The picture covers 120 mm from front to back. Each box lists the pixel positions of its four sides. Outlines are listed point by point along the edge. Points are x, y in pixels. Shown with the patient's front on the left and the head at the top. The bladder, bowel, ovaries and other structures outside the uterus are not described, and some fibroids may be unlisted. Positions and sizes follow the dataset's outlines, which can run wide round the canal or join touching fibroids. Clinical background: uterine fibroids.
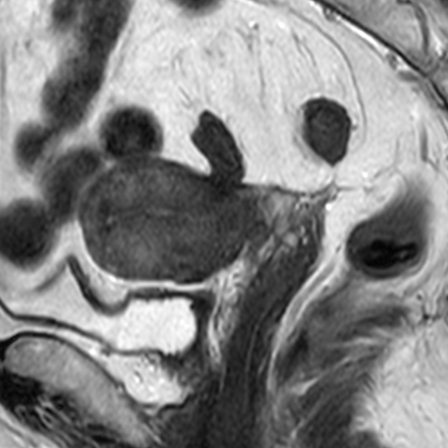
MRI of the pelvis, T2-weighted sagittal image, cropped.
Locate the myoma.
Box left=99, top=204, right=107, bottom=214.
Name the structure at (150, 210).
Endometrial canal.
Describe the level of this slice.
This image runs through the body of the uterus and its endometrium.
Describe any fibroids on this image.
A myoma at (103, 210) measures 3 x 3 mm.